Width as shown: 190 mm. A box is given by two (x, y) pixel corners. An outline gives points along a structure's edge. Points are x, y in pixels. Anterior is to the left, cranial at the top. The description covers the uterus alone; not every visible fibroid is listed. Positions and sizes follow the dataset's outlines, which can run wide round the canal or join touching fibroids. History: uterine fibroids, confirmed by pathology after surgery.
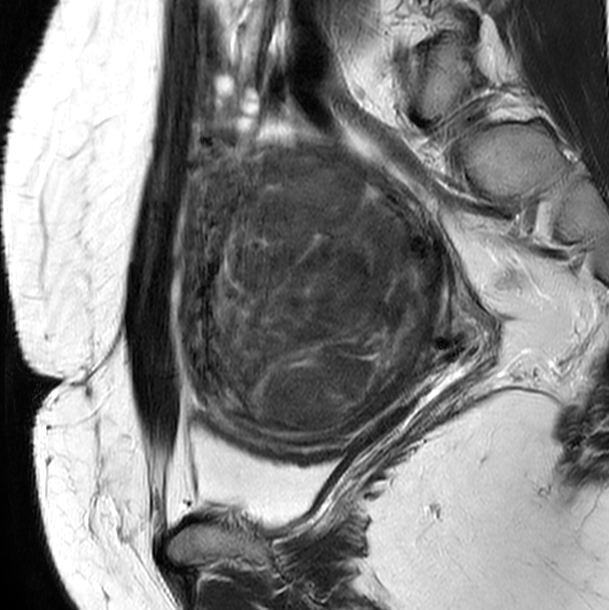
MRI of the female pelvis, sagittal T2 slice, cropped.
Level: through the lateral part of the uterus, away from the endometrium. A fibroid measures 84 x 68 mm. It is about isointense to the myometrium on T2.